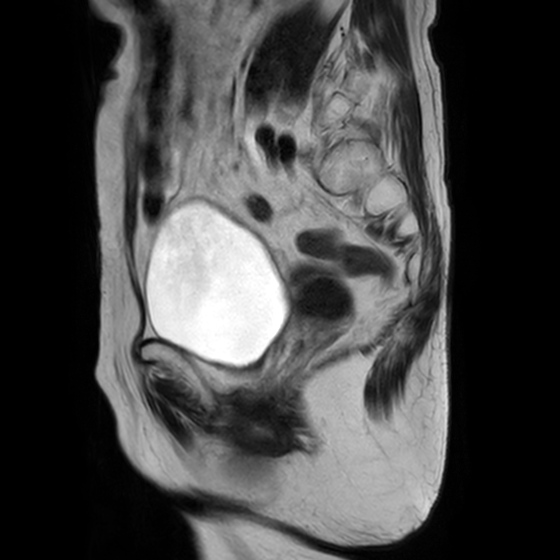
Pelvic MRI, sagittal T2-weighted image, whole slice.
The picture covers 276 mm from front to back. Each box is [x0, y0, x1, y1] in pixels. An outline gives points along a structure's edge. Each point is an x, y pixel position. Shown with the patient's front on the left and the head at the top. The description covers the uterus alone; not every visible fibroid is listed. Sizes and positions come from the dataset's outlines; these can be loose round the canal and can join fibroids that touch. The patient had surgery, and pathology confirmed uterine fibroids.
The slice passes through the endocervical canal, with the endometrium out of plane. A 34 x 28 mm leiomyoma is seen. It is T2 hypointense to the myometrium.
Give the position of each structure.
The uterus with any fibroids lies at outline 306,264 339,273 352,293 354,318 347,332 314,348 300,365 279,371 271,354 292,316 289,275.
The endocervical canal occupies outline 292,340 294,340 295,343 290,347 282,363 279,366 278,361.
The leiomyoma occupies outline 304,266 331,271 330,277 348,291 351,304 346,315 332,321 297,315 296,305 303,298 308,284 317,277 330,276 315,273 293,285 291,279 294,272.